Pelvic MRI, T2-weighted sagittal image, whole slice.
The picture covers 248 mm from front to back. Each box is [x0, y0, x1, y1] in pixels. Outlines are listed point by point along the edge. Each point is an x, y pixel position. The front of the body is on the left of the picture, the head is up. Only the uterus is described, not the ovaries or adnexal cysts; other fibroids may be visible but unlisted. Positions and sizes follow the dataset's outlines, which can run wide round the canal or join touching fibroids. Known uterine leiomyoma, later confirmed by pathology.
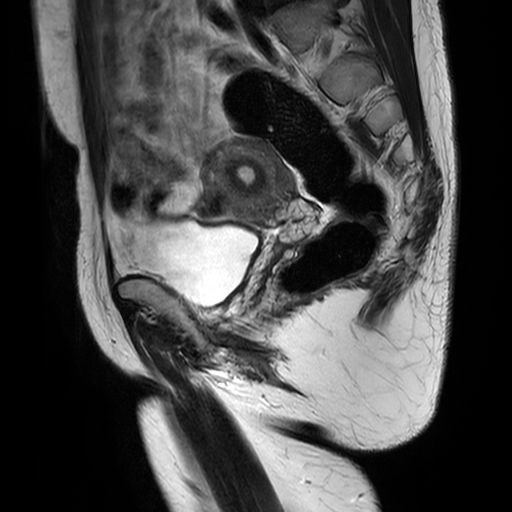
The plane lies through the body of the uterus and its endometrium. A leiomyoma in the anterior body at (207, 207) measures 14 x 11 mm. It is larger on neighboring slices. On T2 it is hypointense relative to the myometrium.